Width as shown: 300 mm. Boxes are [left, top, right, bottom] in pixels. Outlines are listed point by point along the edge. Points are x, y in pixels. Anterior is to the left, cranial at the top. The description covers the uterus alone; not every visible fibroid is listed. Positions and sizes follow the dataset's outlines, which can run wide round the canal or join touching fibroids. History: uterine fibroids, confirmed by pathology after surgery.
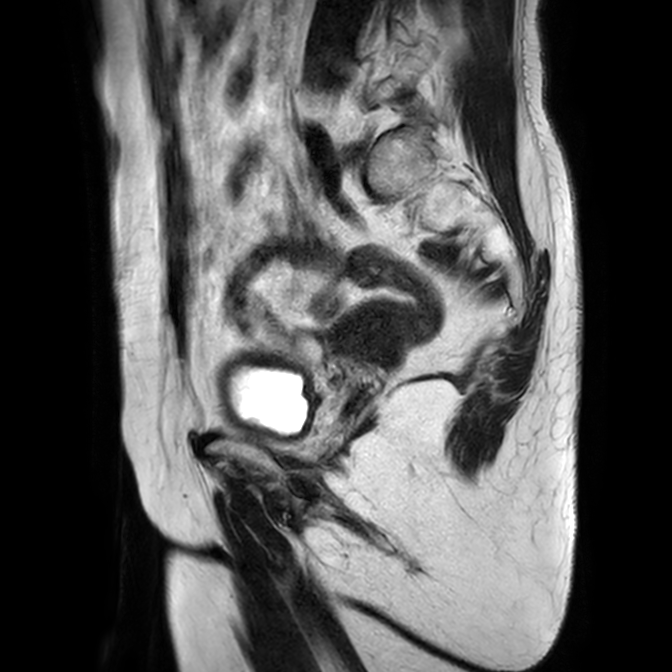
MRI of the pelvis, T2-weighted sagittal section, whole slice.
Level: through the lateral part of the uterus.
Positions:
- Uterus with any fibroids: outline 382,301 398,304 403,311 405,345 396,369 378,369 343,354 330,339 343,315 360,304